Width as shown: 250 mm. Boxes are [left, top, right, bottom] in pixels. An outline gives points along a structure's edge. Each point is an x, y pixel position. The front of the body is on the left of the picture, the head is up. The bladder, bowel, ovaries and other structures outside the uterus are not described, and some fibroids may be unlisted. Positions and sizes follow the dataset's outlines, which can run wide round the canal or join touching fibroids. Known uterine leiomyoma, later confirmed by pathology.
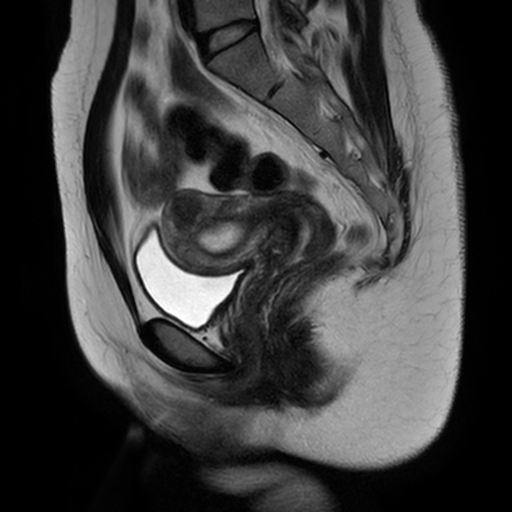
MRI of the female pelvis, T2-weighted sagittal section.
Level: along the endocervical canal and up the endometrial canal. Anteverted uterus. There is a 16 x 14 mm myoma in the posterior fundus. It is hypointense to the myometrium on T2. The endometrium is about 10 mm thick on this image.
Whole uterus: outline 178,190 214,196 305,195 328,217 334,236 312,258 282,265 273,261 280,241 274,229 256,252 235,267 197,268 170,248 162,228 164,205.
The endometrial canal lies at outline 227,219 239,220 246,228 243,237 230,251 213,254 196,243 193,238 195,232 208,223.
Endocervical canal: outline 301,215 304,216 311,224 312,232 303,249 303,259 295,261 289,265 285,265 290,253 298,242 299,233 302,228 302,222 299,218.
The myoma occupies outline 186,197 197,201 200,205 200,211 188,227 181,228 174,223 171,208 175,199.